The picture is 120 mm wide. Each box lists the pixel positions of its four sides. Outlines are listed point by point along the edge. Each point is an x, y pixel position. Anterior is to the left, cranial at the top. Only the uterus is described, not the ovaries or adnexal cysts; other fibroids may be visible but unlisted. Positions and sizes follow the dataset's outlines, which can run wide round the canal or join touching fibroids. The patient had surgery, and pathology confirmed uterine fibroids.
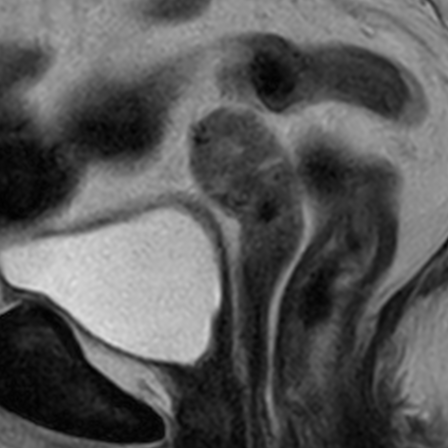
MRI of the uterus, T2-weighted sagittal image, cropped.
Findings: This image runs through the myometrium beside the endometrial canal. There is a 7 x 6 mm intramural/subserosal fibroid.
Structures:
- Whole uterus: box left=187, top=107, right=303, bottom=284
- Fibroid: box left=189, top=120, right=210, bottom=143
Impression: Intramural/subserosal uterine fibroid, 7 x 6 mm in this plane.